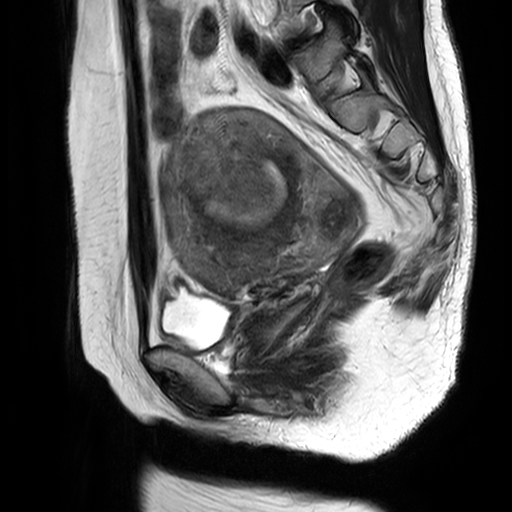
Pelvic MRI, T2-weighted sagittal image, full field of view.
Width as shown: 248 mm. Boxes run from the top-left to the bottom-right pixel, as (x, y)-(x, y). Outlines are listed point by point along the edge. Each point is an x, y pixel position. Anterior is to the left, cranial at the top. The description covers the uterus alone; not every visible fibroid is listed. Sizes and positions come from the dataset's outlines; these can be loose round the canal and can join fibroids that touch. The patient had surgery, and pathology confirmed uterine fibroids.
The slice passes through the body of the uterus and its endometrium. This slice shows at least three leiomyomas. Leiomyoma 1: 37 x 26 mm, T2 isointense to the myometrium. Leiomyoma 2: 32 x 26 mm, intramural, T2 isointense to the myometrium. Leiomyoma 3: 23 x 15 mm, T2 hypointense to the myometrium. Leiomyoma 1 is larger on neighboring slices.
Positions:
- Whole uterus: box (157, 106)-(364, 302)
- Endometrium: outline (264, 161) (272, 162) (279, 169) (287, 188) (287, 196) (280, 210) (269, 224) (260, 228) (229, 226) (211, 219) (202, 212) (202, 207) (206, 200) (213, 200) (225, 206) (246, 210) (268, 207) (273, 200) (274, 179)
- Leiomyoma 1: box (201, 157)-(273, 209)
- Leiomyoma 2: box (214, 238)-(277, 286)
- Leiomyoma 3: box (321, 199)-(351, 240)